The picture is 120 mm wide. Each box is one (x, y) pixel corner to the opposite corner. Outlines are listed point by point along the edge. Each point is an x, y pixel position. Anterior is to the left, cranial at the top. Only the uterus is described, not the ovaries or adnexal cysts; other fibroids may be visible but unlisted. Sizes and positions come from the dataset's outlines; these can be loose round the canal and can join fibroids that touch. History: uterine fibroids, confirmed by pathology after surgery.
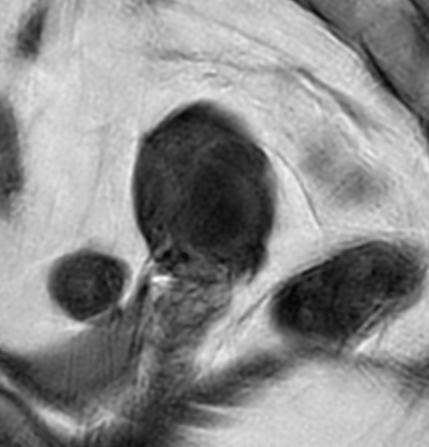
Pelvic MRI, sagittal T2-weighted image, cropped.
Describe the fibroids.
A 2.4 x 1.9 cm fibroid is seen at (216, 213). This slice cuts it off-center. It is T2 hypointense to the myometrium.
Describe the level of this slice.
Level: through the lateral part of the uterus, away from the endometrium.
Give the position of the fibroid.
Box (180, 163) to (245, 248).